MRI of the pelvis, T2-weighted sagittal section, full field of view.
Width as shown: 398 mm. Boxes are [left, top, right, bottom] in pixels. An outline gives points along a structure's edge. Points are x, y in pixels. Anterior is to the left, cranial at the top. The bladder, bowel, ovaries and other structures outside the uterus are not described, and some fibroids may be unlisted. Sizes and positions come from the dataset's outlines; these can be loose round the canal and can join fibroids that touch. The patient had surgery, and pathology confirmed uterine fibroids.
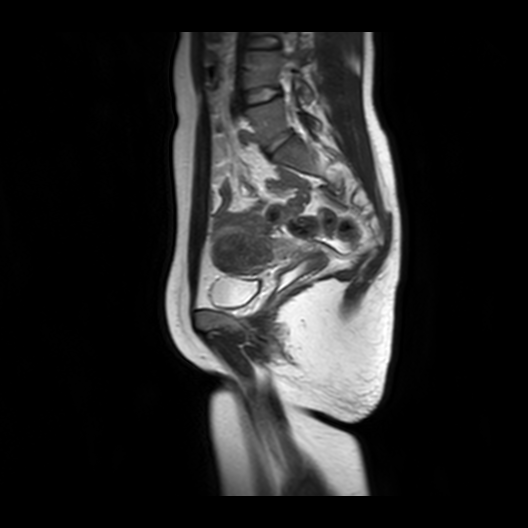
Level: through the edge of the endometrial canal.
Positions:
- Uterus with any fibroids: outline 228,228 238,228 252,235 269,236 273,245 273,257 270,262 256,271 247,273 221,270 212,259 211,245 216,233
- Endometrium: box [222, 246, 232, 249]